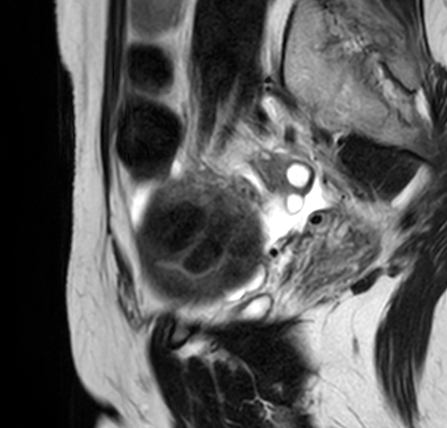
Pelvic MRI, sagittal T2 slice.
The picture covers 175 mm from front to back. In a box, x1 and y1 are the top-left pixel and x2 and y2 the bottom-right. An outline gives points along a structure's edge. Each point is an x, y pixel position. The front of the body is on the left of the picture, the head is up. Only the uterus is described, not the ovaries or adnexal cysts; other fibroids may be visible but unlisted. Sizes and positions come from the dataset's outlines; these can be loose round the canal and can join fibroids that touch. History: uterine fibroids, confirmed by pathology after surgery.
The slice passes through the lateral part of the uterus, away from the endometrium. A fibroid measures 52 x 47 mm.
The uterus is seen at outline 207,175 236,181 255,194 261,260 250,278 222,295 169,298 143,278 138,226 156,192.
The fibroid is seen at outline 197,190 222,193 254,208 261,227 261,260 250,278 222,295 169,298 143,278 138,226 153,202.